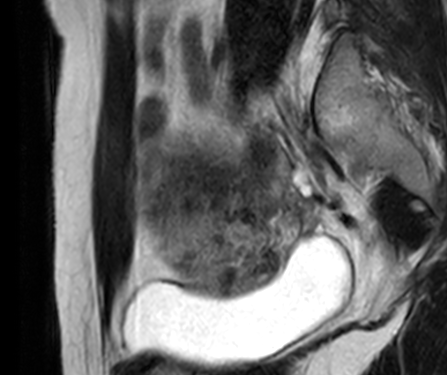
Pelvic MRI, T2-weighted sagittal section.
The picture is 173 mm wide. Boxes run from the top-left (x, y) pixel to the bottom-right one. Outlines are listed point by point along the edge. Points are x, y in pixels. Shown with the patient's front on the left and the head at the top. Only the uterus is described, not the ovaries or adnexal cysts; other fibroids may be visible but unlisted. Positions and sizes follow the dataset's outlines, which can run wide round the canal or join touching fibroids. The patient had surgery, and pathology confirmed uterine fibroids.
This image runs through the lateral part of the uterus, away from the endometrium. A 32 x 27 mm fibroid is seen. It is larger on neighboring slices. On T2 it is hypointense relative to the myometrium.
The whole uterus occupies outline 189,120 259,126 290,148 314,201 318,226 306,230 278,269 253,289 206,291 188,283 157,251 141,217 137,152 169,126.
Fibroid: outline 183,151 206,151 229,165 232,189 225,203 215,208 169,208 156,202 154,185 165,161 171,152.